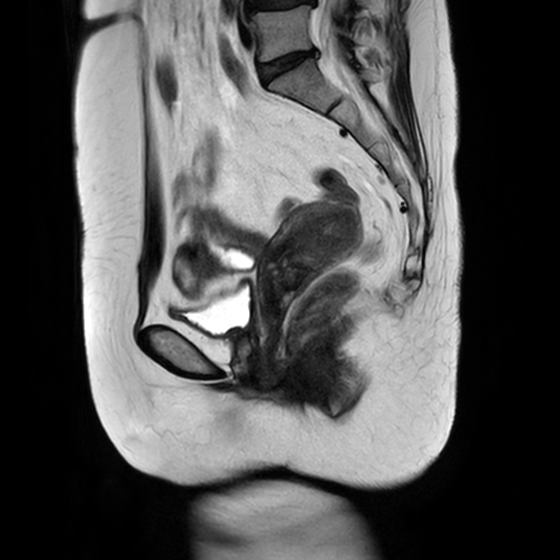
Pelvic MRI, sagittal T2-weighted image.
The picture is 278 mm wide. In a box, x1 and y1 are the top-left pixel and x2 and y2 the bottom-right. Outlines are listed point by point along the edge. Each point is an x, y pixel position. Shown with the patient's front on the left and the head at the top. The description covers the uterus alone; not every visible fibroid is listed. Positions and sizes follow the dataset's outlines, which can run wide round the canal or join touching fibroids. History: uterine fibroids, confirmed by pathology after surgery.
This image runs through the myometrium, at the margin of the endometrial canal. There are nabothian cysts, up to 4 mm.
The whole uterus is seen at outline 315,200 357,208 363,239 334,267 307,274 277,320 265,318 258,292 265,247 295,208.
Endometrium: outline 333,222 333,223 330,228 330,231 329,232 329,235 328,235 327,234 325,234 322,231 323,231 325,229 328,228 329,227 329,226.
Canal at the isthmus: outline 288,250 290,250 289,250 286,253 285,253 282,256 282,257 280,259 280,260 279,261 278,260 280,258 280,257 282,255 282,254.
Nabothian cyst 1: box x1=268 y1=263 x2=274 y2=267.
Nabothian cyst 2 is seen at box x1=282 y1=259 x2=286 y2=266.
Nabothian cyst 3 occupies box x1=273 y1=270 x2=277 y2=273.